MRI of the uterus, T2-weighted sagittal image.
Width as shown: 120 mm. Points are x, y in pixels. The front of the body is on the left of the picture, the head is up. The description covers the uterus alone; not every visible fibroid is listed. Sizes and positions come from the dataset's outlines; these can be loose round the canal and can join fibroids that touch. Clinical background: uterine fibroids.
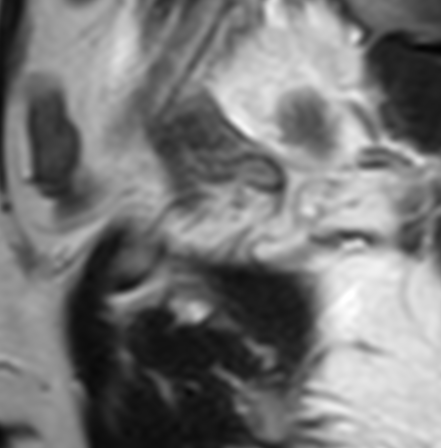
This image runs through the lateral part of the uterus.
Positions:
- Myometrium: (198, 145)